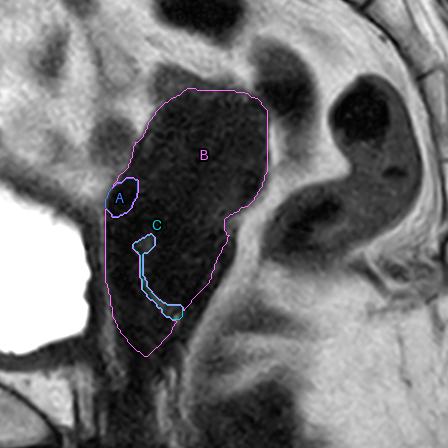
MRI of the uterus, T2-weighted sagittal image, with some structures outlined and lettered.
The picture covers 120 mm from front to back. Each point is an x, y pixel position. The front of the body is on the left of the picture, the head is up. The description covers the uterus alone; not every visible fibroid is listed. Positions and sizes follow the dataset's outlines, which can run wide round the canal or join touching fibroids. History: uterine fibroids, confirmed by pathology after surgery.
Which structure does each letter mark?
A: fibroid
B: myometrium and cervical stroma
C: endocervical canal
The slice passes through the endocervical canal, with the endometrium out of plane. A 12 x 8 mm intramural/subserosal fibroid is seen at (120, 199). It is hypointense to the myometrium on T2.